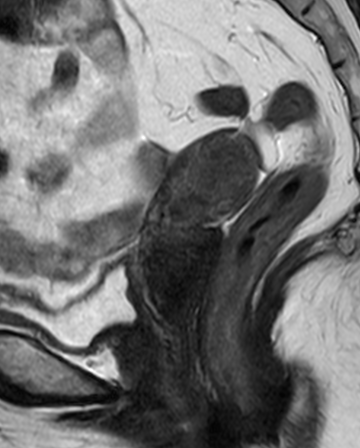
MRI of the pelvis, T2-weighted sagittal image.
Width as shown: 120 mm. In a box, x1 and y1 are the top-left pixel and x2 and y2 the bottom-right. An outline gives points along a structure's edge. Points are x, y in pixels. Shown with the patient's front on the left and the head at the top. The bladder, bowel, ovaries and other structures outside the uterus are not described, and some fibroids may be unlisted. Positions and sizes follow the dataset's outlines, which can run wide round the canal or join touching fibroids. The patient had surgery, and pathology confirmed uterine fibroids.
The slice passes through the myometrium, with the endometrium out of plane. An intramural fibroid measures 7 x 4 mm.
The whole uterus lies at outline 220,130 237,130 252,143 256,176 246,201 232,216 204,227 204,259 197,282 182,316 172,320 157,307 144,284 140,230 176,154 184,146.
The fibroid occupies box x1=214 y1=201 x2=230 y2=216.